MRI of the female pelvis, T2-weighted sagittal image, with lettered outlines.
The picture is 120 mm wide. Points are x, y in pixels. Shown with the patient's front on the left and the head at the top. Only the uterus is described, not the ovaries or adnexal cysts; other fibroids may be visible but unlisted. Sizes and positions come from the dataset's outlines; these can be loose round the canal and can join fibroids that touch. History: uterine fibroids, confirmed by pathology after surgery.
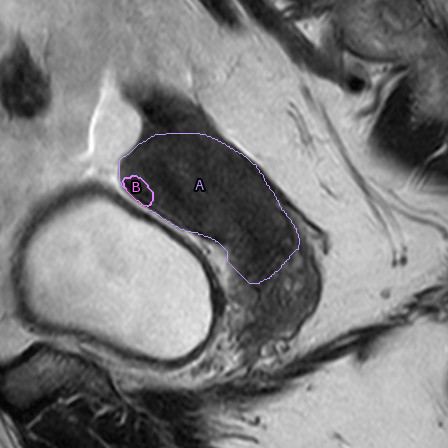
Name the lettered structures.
A: myometrium
B: leiomyoma
The plane lies through the lateral part of the uterus, away from the endometrium. There is a 10 x 5 mm intramural/subserosal leiomyoma at (135, 187).